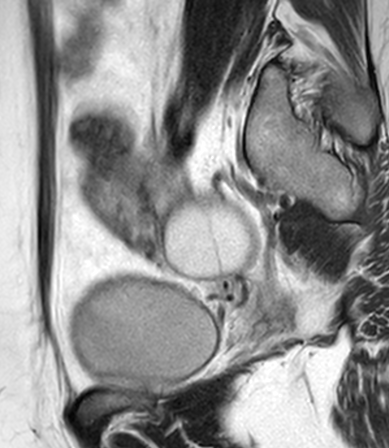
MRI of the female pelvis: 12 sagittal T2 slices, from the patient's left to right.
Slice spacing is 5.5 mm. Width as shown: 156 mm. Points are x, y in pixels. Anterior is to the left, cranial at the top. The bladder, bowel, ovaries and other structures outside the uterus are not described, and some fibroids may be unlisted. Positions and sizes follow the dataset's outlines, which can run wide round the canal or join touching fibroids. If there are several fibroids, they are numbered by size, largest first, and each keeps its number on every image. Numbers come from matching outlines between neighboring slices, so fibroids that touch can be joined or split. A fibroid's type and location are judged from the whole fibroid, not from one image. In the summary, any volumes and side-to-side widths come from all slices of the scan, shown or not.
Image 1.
Level: through the left lateral part of the uterus.
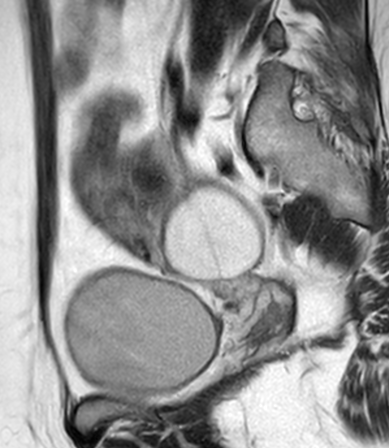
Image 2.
Level: through the left lateral part of the uterus. One fibroid is recorded on this image. Fibroid 1 at (147, 177): 14 x 11 mm, intramural, in the left lateral uterine body, T2 hypointense to the myometrium.
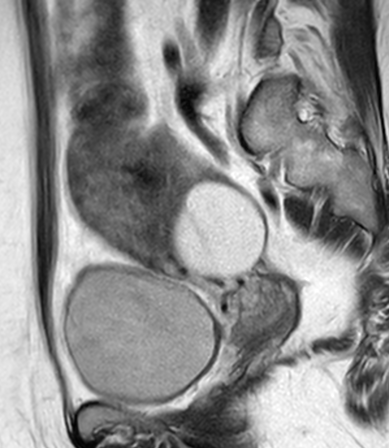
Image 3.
The slice passes through the left lateral part of the uterus. One fibroid is recorded on this image. Fibroid 1 at (148, 174): 14 x 10 mm, intramural, in the left lateral uterine body, T2 hypointense to the myometrium.
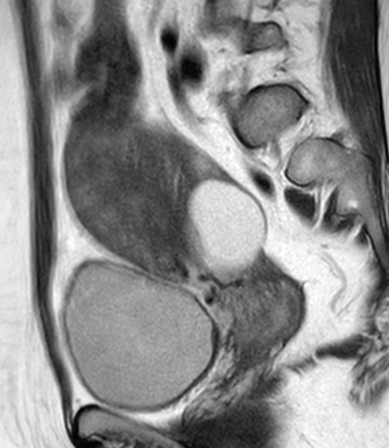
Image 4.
The slice passes through the left lateral part of the uterus, away from the endometrium.
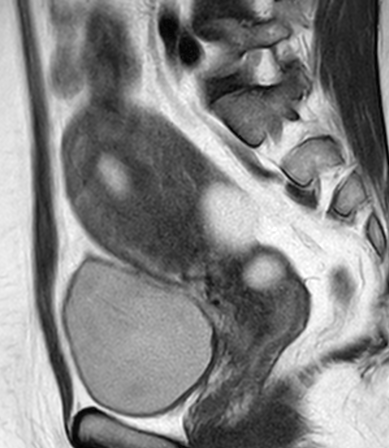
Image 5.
The plane lies through the endometrial canal. There is a nabothian cyst of 18 mm.
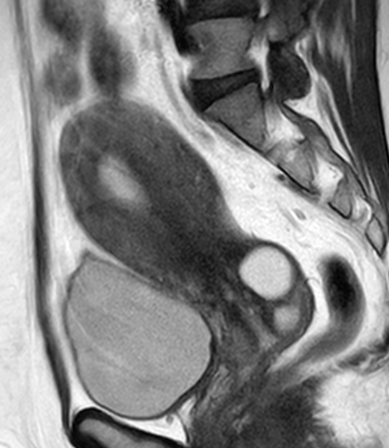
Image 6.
The plane lies through the endometrial and endocervical canals. There are nabothian cysts, up to 24 mm.
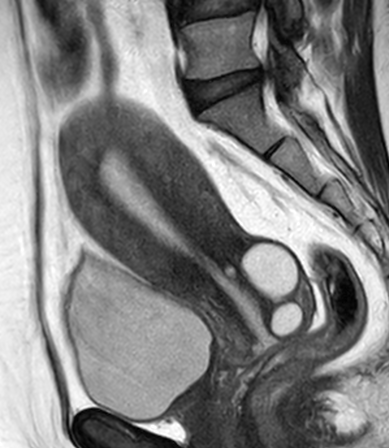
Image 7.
The slice passes along the endocervical canal and up the endometrial canal. At least three nabothian cysts are seen, the largest 26 mm.
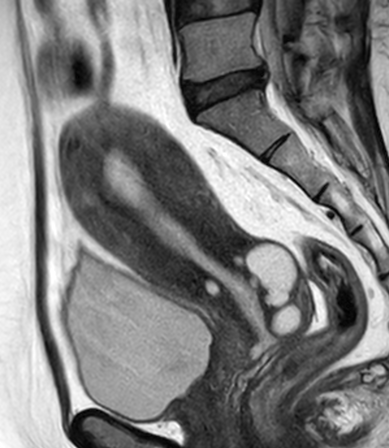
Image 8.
The plane lies through the endometrial and endocervical canals. There are nabothian cysts, up to 26 mm.
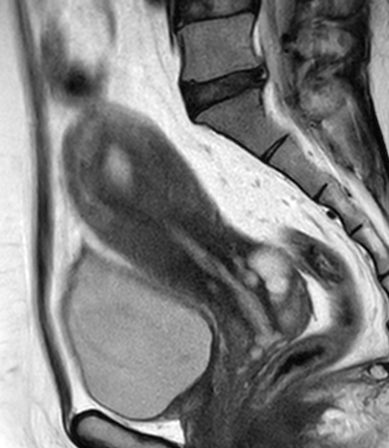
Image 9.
This image runs along the endocervical canal and up the endometrial canal. At least eight nabothian cysts are seen, the largest 24 mm.
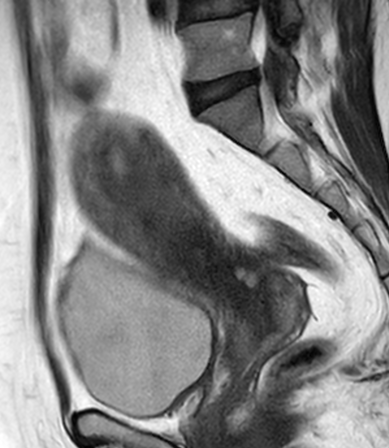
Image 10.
The plane lies through the myometrium, at the margin of the endometrial canal. An 11 mm nabothian cyst is seen.
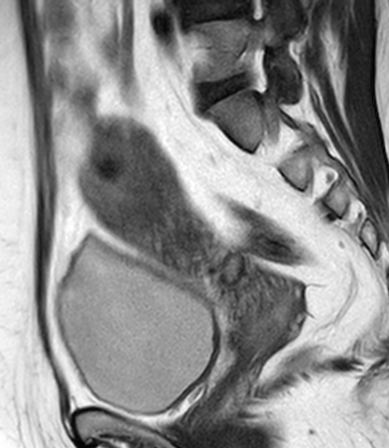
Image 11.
This image runs through the right lateral part of the uterus. At least one fibroid is seen. Fibroid 2 at (108, 168): 10 x 8 mm, intramural, in the right lateral fundus, T2 hypointense to the myometrium.
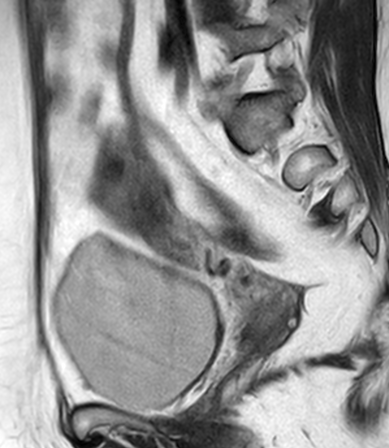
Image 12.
This image runs through the right lateral part of the uterus, away from the endometrium. One fibroid is recorded on this image. Fibroid 2 at (117, 167): 7 x 6 mm, intramural, at the right lateral fundus.
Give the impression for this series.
- The uterus lies anteverted.
- Uterine size with any fibroids: about 131 x 56 x 66 mm, 260 mL.
- At least two fibroids are recorded.
- Fibroid 1, the largest (image 2): 14 x 11 mm, intramural, in the left lateral uterine body, T2 hypointense to the myometrium.
- Fibroid 2 (image 11): 10 x 8 mm, intramural, at the right lateral fundus, T2 hypointense to the myometrium.
- Nabothian cysts measure up to 26 mm.